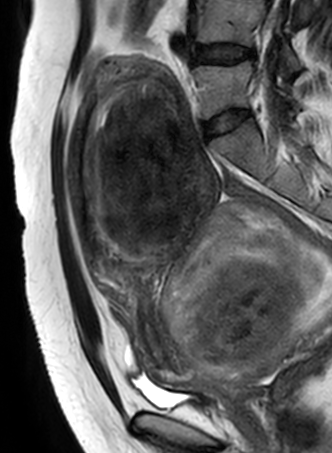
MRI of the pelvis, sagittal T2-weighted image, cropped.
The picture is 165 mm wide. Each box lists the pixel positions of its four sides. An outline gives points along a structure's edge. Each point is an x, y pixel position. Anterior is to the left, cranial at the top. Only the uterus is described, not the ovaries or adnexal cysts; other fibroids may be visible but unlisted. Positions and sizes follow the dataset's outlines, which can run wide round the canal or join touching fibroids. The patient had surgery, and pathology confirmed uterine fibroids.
The plane lies along the endocervical canal and up the endometrial canal. An 8.7 x 6.0 cm myoma is seen. On T2 it is hypointense relative to the myometrium.